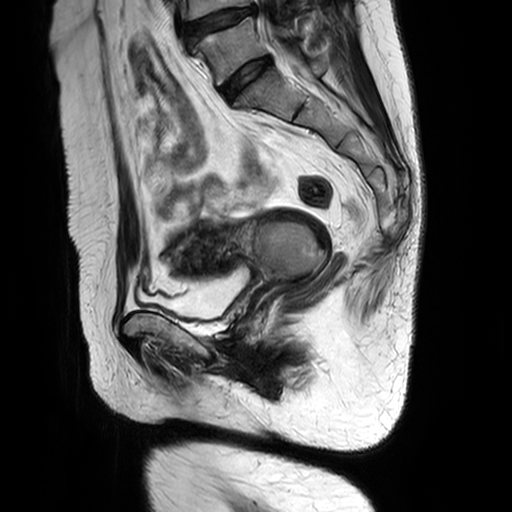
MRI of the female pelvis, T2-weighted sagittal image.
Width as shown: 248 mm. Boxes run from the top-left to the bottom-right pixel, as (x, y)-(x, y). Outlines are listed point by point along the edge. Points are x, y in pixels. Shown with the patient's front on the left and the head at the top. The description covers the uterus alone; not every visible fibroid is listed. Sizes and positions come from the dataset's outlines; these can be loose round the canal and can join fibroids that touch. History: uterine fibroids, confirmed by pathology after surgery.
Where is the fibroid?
Box (254, 222)-(323, 278).
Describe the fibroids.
A fibroid measures 35 x 29 mm. It has intermediate T2 signal.
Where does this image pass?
The slice passes through the lateral part of the uterus, away from the endometrium.